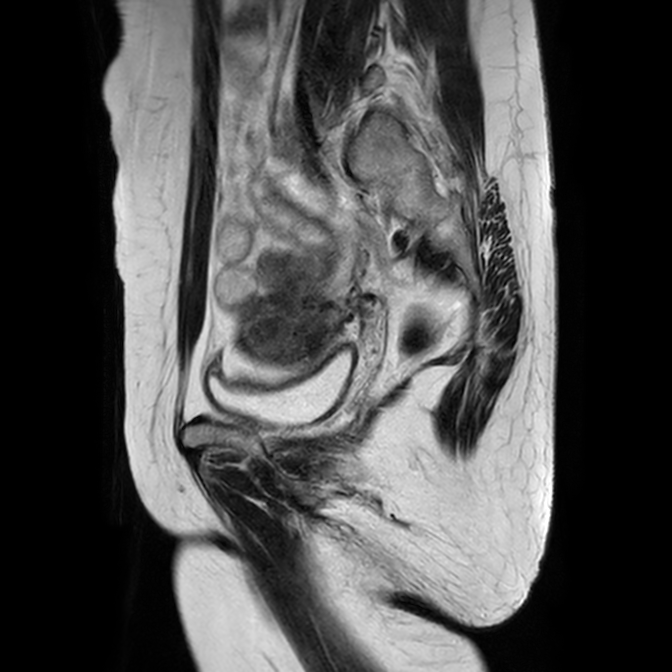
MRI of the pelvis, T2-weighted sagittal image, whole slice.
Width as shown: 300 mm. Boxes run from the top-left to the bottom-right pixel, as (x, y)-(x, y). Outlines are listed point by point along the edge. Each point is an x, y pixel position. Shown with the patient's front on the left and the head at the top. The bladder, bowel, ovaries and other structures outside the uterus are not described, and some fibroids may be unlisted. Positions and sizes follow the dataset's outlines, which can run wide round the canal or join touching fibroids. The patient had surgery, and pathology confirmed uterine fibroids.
Level: through the lateral part of the uterus.
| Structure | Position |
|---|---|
| uterus with any fibroids | box (236, 296)-(343, 364) |